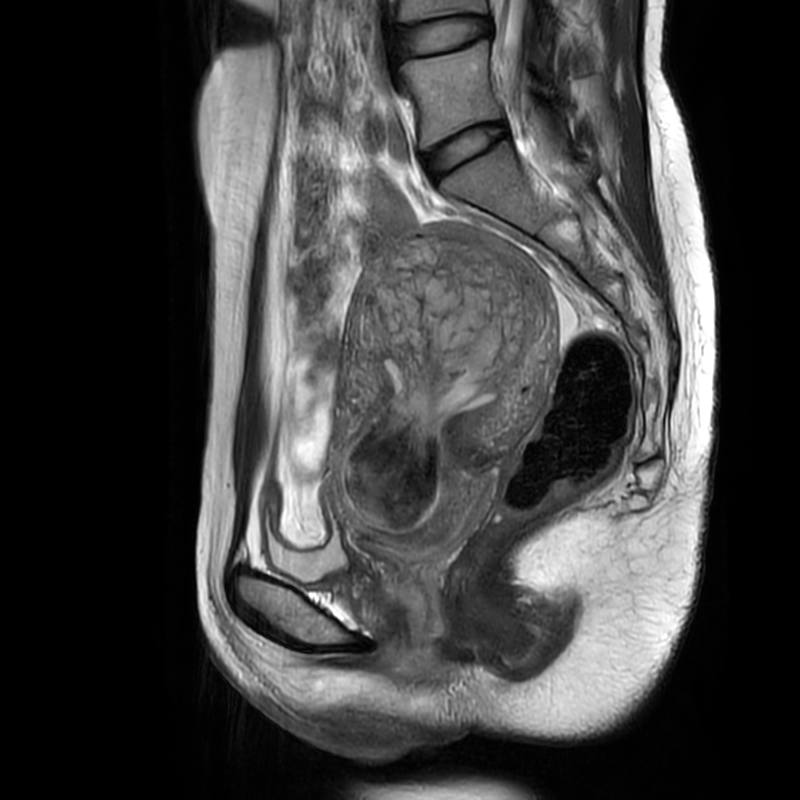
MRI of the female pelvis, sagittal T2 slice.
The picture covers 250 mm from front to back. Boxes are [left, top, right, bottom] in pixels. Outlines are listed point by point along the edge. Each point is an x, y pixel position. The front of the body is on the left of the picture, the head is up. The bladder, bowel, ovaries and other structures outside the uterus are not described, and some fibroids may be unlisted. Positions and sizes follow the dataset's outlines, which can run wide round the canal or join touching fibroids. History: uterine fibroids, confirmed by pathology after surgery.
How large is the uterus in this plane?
Size of the uterus in this plane: 104 x 68 mm, fibroids included.
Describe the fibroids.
There is a 94 x 56 mm fibroid. It has heterogeneous T2 signal.
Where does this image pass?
The slice passes along the endocervical canal and up the endometrial canal.
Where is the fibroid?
Box [346, 235, 545, 530].